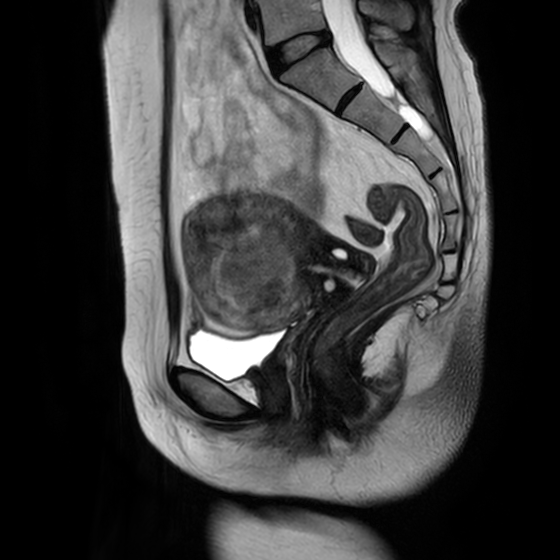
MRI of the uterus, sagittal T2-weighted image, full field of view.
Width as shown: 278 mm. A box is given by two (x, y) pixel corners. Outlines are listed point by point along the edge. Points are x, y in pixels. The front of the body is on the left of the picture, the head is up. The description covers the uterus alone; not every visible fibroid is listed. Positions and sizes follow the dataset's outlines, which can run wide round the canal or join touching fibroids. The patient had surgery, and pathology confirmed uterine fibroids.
Level: through the endocervical canal, with the endometrium out of plane. A fibroid measures 41 x 37 mm. There are nabothian cysts, up to 8 mm.
The whole uterus lies at box (182, 194)-(369, 331).
The endocervical canal lies at outline (316, 265) (330, 267) (339, 271) (349, 270) (352, 272) (353, 277) (358, 275) (362, 278) (361, 281) (355, 287) (350, 286) (346, 280) (337, 275) (327, 272) (318, 272) (309, 268) (311, 266).
Fibroid: box (218, 232)-(289, 309).
Nabothian cyst 1: box (332, 249)-(346, 258).
Nabothian cyst 2: box (325, 280)-(334, 290).